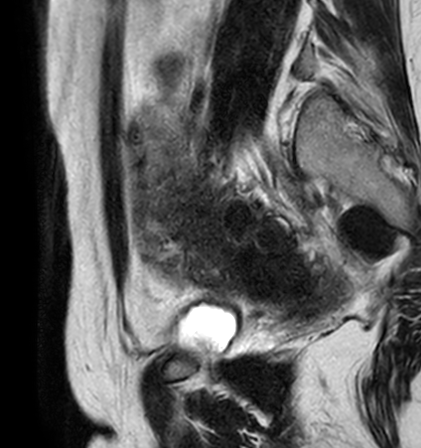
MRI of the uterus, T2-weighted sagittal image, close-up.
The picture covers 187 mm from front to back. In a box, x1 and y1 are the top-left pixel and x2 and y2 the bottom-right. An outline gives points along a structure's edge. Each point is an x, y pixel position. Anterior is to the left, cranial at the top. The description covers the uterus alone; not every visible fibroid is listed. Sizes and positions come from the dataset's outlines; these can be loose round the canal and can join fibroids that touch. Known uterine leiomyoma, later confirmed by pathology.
The slice passes through the lateral part of the uterus. This slice shows at least two leiomyomas. Leiomyoma 1 at (237, 219): 1.8 x 1.4 cm, intramural. Leiomyoma 2 at (271, 234): 1.4 x 1.3 cm, intramural. Both are hypointense to the myometrium on T2.